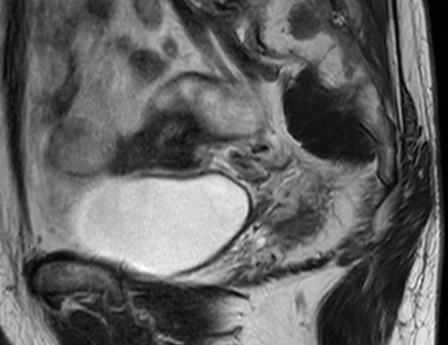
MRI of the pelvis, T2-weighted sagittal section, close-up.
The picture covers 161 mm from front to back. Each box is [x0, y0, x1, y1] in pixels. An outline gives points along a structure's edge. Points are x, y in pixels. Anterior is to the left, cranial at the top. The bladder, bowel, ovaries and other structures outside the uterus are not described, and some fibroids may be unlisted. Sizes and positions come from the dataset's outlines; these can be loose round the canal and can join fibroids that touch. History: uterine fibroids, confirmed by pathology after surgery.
The slice passes through the lateral part of the uterus, away from the endometrium.
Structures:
- Whole uterus: outline 163,113 190,114 207,129 212,148 203,163 171,169 144,164 134,136 149,118